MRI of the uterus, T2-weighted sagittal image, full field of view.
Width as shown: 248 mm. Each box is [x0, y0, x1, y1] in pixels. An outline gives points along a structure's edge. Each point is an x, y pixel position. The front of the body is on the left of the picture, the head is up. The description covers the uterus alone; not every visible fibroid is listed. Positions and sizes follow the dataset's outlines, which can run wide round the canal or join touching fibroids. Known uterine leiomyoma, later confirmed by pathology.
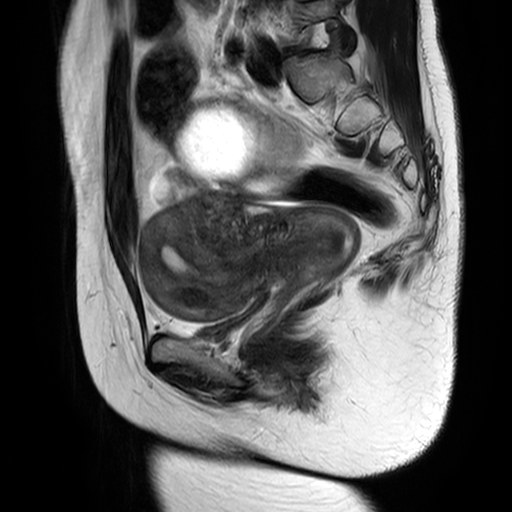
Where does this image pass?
The slice passes through the endometrial canal.
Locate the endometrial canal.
Outline 164,245 169,246 184,263 197,272 197,275 188,269 180,274 174,272 162,257 162,248.
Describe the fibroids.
Two myomas are recorded on this image. Myoma 1 at (223, 227): 35 x 27 mm, in the posterior body, T2 isointense to the myometrium. Myoma 2 at (193, 298): 20 x 10 mm, in the anterior body, T2 hypointense to the myometrium.